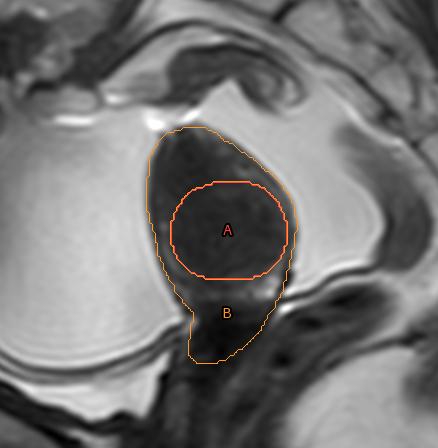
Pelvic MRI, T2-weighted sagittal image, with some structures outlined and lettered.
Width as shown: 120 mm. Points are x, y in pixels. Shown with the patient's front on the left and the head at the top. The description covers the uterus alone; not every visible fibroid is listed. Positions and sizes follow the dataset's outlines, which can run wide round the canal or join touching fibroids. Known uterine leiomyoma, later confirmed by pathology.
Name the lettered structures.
A: fibroid
B: myometrium
The slice passes through the lateral part of the uterus, away from the endometrium. An intramural fibroid measures 3.2 x 2.8 cm.